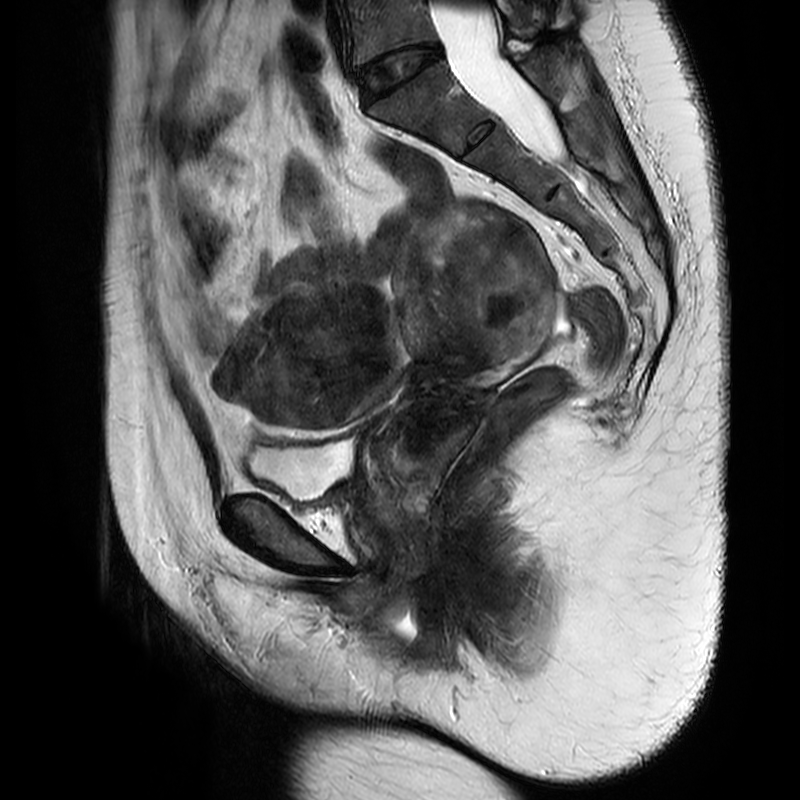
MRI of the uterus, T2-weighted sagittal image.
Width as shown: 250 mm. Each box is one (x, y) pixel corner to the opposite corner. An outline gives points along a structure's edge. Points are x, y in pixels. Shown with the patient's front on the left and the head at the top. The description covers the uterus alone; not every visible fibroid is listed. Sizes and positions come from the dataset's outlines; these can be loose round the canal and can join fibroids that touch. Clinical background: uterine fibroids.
This image runs through the lateral part of the uterus. This slice shows at least two myomas. Myoma 1: 6.3 x 4.5 cm, subserosal. Myoma 2: 1.3 x 1.1 cm, intramural, T2 hypointense to the myometrium.
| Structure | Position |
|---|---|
| uterus | box (210, 201) to (555, 482) |
| myoma 1 | box (210, 286) to (408, 431) |
| myoma 2 | box (487, 294) to (521, 328) |